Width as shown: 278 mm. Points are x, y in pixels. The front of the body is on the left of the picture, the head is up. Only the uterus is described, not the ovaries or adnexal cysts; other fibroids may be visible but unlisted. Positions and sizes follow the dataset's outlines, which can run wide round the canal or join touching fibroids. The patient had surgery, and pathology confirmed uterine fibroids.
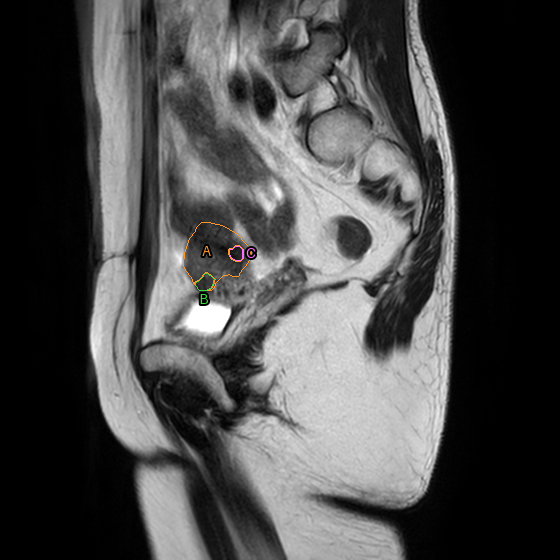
MRI of the pelvis, sagittal T2 slice, with lettered outlines.
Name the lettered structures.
A: myometrium
B: myoma 1
C: myoma 2
The plane lies through the lateral part of the uterus. This slice shows at least two myomas. Myoma 1 at (206, 282): 10 x 9 mm, intramural/subserosal. Myoma 2 at (236, 253): 8 x 8 mm, intramural. Myoma 1 lies mostly within the myometrium and has a subserosal part.